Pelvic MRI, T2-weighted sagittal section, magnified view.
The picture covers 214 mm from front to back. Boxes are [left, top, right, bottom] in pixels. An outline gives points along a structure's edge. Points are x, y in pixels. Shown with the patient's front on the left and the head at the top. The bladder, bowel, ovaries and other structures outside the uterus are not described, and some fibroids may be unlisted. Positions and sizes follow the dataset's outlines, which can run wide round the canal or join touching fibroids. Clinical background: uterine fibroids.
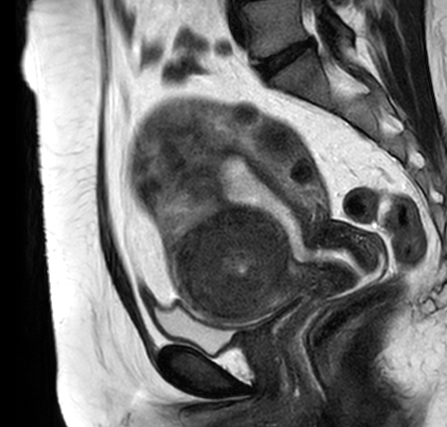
Level: through the endometrial and endocervical canals. Size of the uterus in this plane: 134 x 100 mm, fibroids included. At least five fibroids are seen. Fibroid 1 at (235, 262): 57 x 52 mm, transmural (submucosal/subserosal), in the anterior uterine body, T2 hypointense to the myometrium. Fibroid 2 at (179, 175): 52 x 45 mm, transmural (submucosal/subserosal), at the fundus. Fibroid 3 at (275, 140): 22 x 20 mm, intramural/subserosal, high in the posterior body, near the fundus, T2 hypointense to the myometrium. Fibroid 4 at (246, 112): 13 x 12 mm, intramural/subserosal, at the posterior fundus. Fibroid 5 at (301, 173): 14 x 11 mm, intramural, in the posterior uterine body, T2 hypointense to the myometrium.